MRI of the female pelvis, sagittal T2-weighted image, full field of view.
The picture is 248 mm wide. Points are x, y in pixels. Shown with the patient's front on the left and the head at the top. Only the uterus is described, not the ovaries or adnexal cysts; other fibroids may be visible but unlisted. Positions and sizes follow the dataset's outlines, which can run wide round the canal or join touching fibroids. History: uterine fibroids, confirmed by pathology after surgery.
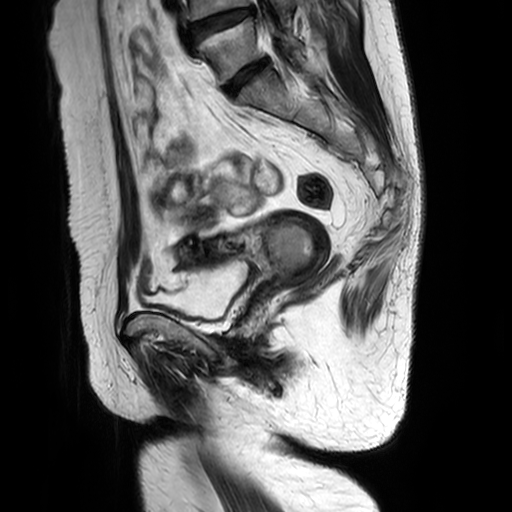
The plane lies through the lateral part of the uterus, away from the endometrium. A 30 x 25 mm fibroid is seen. It has heterogeneous T2 signal.